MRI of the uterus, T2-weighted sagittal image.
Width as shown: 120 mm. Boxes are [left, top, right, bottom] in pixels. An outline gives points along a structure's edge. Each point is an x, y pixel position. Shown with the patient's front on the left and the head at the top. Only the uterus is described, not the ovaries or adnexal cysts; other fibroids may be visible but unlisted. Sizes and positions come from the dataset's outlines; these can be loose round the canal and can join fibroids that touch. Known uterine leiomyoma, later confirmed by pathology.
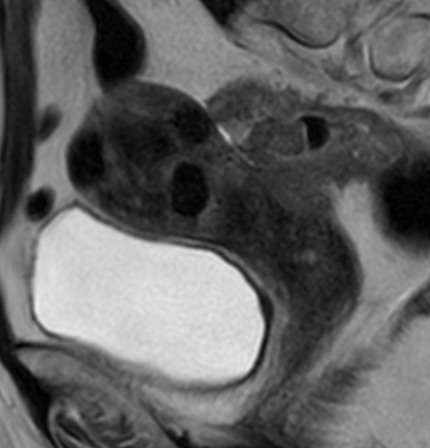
Findings: The slice passes through the myometrium beside the endometrial canal. This slice shows at least five fibroids. Fibroid 1 at (143, 145): 21 x 17 mm, T2 hypointense to the myometrium. Fibroid 2 at (84, 153): 16 x 14 mm, intramural/subserosal, T2 hypointense to the myometrium. Fibroid 3 at (189, 194): 16 x 12 mm, T2 hypointense to the myometrium. Fibroid 4 at (129, 198): 17 x 11 mm, intramural. Fibroid 5 at (194, 127): 13 x 9 mm, intramural/subserosal, T2 hypointense to the myometrium. Fibroid 1 is larger on neighboring slices.
Impression: Multiple uterine fibroids, the largest 21 x 17 mm in this plane.